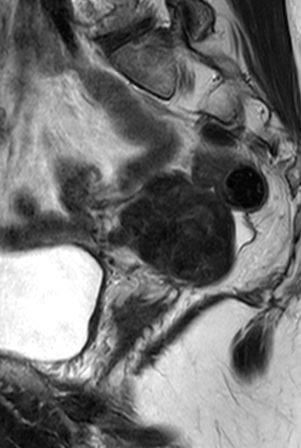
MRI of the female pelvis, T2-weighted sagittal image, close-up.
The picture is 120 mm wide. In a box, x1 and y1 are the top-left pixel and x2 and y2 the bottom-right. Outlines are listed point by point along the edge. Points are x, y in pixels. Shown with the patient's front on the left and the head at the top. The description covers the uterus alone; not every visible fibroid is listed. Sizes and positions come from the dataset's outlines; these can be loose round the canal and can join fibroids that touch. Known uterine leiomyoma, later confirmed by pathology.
This image runs through fibroid tissue at the edge of the uterus. A 5.2 x 4.0 cm fibroid is seen. It is hypointense to the myometrium on T2.